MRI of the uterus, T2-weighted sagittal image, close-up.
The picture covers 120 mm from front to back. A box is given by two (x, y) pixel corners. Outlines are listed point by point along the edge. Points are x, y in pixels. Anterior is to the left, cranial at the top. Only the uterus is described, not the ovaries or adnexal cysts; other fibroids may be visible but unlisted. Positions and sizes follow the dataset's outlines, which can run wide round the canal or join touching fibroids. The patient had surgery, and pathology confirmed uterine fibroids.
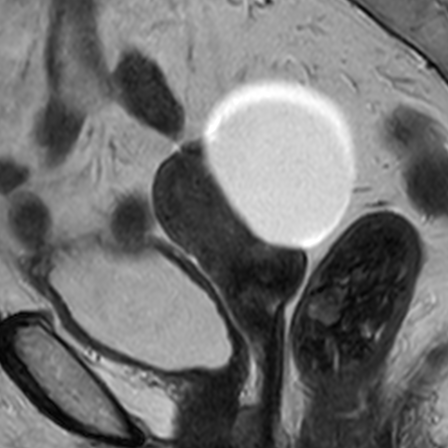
Level: through the endocervical canal and the edge of the endometrial canal.
Whole uterus: outline (177, 152) (203, 165) (252, 235) (291, 261) (291, 286) (264, 327) (244, 324) (235, 315) (210, 273) (159, 221) (156, 168).
The endocervical canal lies at box (240, 285)-(281, 313).
The endometrial canal occupies box (175, 181)-(181, 200).